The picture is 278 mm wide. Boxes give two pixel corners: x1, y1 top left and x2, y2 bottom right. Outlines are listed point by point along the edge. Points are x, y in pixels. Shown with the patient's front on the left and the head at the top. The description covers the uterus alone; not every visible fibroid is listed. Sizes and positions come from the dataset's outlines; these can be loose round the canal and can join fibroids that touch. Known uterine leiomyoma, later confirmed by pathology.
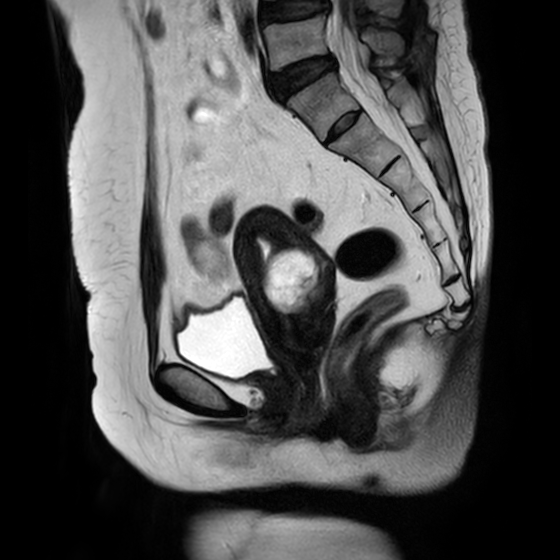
MRI of the pelvis, sagittal T2-weighted image, full field of view.
This image runs along the endocervical canal and up the endometrial canal. Size of the uterus in this plane: 8.6 x 4.7 cm, fibroids included. A 3.6 x 3.1 cm fibroid is seen. It has heterogeneous T2 signal.
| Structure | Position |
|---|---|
| uterus with any fibroids | box x1=233 y1=204 x2=335 y2=370 |
| endocervical canal (part 1) | outline 281,315 289,322 290,328 287,332 288,336 298,347 304,349 304,352 300,349 294,349 284,344 283,340 286,329 284,322 280,318 |
| endocervical canal (part 2) | outline 319,347 322,347 322,349 316,349 315,351 317,353 317,355 314,354 313,353 314,349 316,349 |
| endometrial canal | box x1=256 y1=237 x2=272 y2=261 |
| fibroid | box x1=263 y1=246 x2=327 y2=313 |